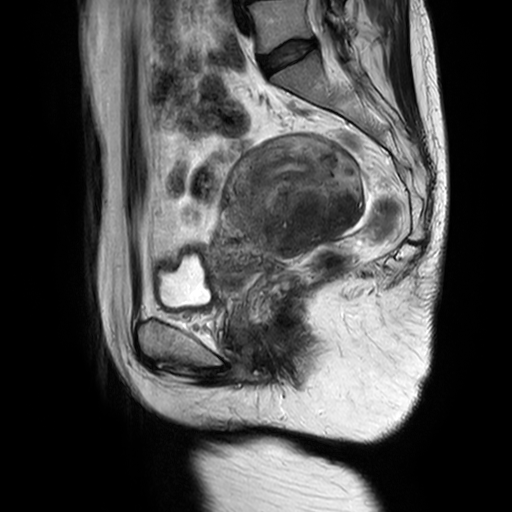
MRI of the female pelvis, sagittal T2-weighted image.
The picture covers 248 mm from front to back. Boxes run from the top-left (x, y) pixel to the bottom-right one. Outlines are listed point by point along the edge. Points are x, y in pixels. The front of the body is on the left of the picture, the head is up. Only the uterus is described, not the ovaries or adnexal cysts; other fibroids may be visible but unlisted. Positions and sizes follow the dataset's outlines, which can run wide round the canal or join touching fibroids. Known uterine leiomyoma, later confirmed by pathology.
Level: through the endometrial canal. This slice shows at least three fibroids. Fibroid 1: 4.5 x 2.9 cm, intramural/subserosal, in the posterior uterine body, T2 hypointense to the myometrium. Fibroid 2: 9 x 8 mm, intramural, at the fundus, T2 hypointense to the myometrium. Fibroid 3: 4 x 3 mm, intramural, at the fundus. Fibroid 1 bulges the serosal contour.
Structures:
- Whole uterus: outline 304,132 331,139 355,160 364,198 362,214 337,237 323,237 285,259 272,258 239,289 214,286 207,276 206,248 219,222 229,171 256,145
- Endometrial canal: outline 285,162 301,162 307,164 308,167 304,171 287,170 276,175 272,175 269,178 265,177 265,173 268,169 275,168
- Fibroid 1: outline 346,190 357,204 357,221 339,236 322,237 307,250 285,257 279,246 280,233 300,196 308,192 322,192 327,201 334,194
- Fibroid 2: box (319, 153) to (336, 167)
- Fibroid 3: box (345, 169) to (352, 174)